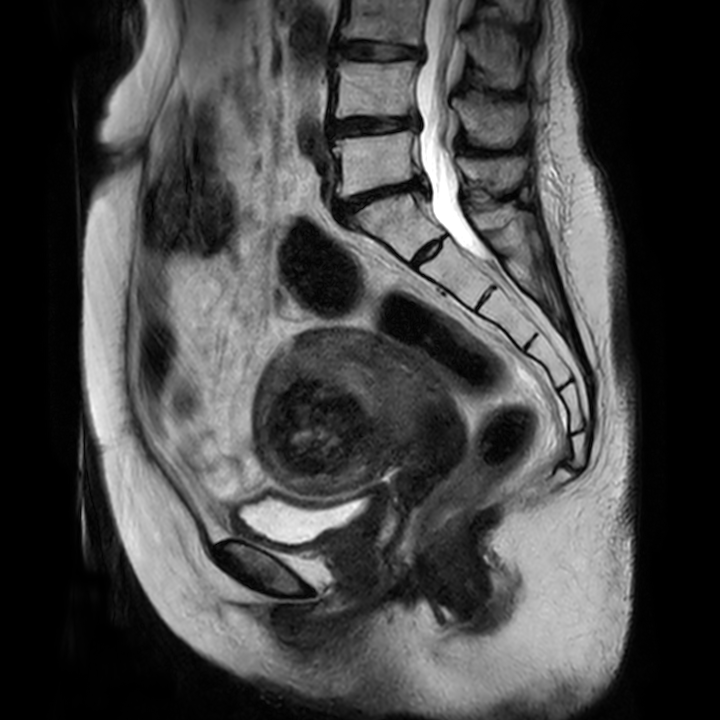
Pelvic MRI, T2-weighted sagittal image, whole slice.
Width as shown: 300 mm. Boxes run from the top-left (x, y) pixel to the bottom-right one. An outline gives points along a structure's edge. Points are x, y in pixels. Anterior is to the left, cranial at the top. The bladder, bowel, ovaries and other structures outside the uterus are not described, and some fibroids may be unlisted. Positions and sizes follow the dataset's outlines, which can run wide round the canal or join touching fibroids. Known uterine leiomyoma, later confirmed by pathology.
This image runs through the lateral part of the uterus. A 43 x 40 mm fibroid is seen. On T2 it is hypointense relative to the myometrium.